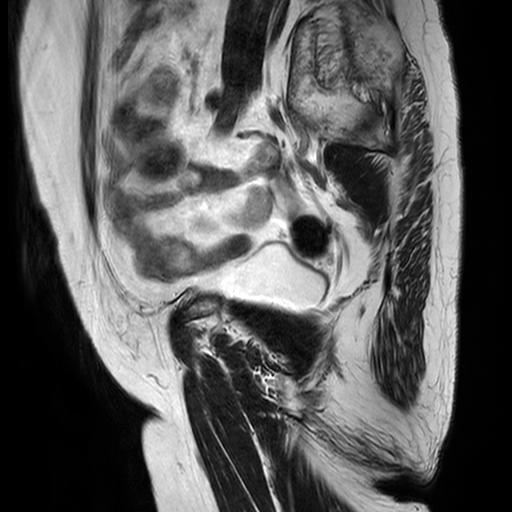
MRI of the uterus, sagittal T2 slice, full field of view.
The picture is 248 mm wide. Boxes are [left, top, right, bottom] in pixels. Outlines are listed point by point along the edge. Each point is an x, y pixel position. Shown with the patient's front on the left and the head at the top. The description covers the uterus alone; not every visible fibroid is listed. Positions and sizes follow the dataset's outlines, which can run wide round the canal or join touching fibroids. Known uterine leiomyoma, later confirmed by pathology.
This image runs through a fibroid, away from the endometrium. A leiomyoma measures 2.2 x 1.8 cm. It is T2 hypointense to the myometrium.
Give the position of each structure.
Leiomyoma: outline 305,215 312,215 319,219 327,236 326,250 321,255 312,258 300,254 292,241 292,224 297,218.